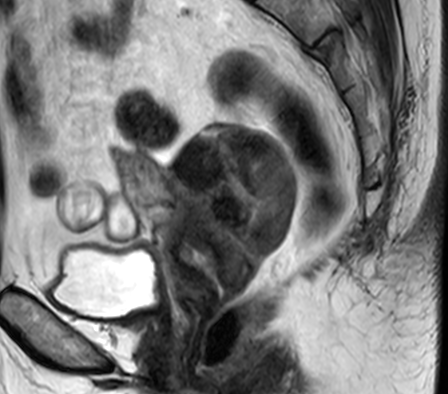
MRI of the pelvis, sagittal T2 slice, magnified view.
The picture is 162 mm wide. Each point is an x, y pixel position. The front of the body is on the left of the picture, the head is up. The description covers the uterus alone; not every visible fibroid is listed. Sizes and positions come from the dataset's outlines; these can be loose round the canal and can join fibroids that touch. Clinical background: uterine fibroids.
The plane lies through the cervix and its canal but beside the endometrium. There is a 52 x 37 mm fibroid. It is heterogeneous on T2, with areas of lower and higher signal.